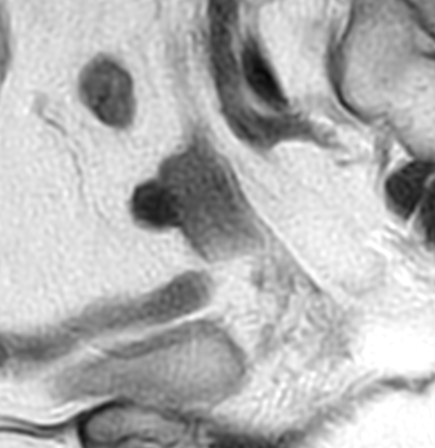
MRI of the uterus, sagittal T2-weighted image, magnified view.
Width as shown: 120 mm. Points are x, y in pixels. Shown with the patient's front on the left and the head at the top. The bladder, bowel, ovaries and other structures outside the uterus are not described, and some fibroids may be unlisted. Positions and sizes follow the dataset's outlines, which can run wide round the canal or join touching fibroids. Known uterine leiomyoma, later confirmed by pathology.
Findings: This image runs through the lateral part of the uterus. A subserosal fibroid measures 1.5 x 1.4 cm. More than half of it projects beyond the myometrium. On T2 it is hypointense relative to the myometrium.
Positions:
- Myometrium: (216, 216)
- Fibroid: (155, 207)
Impression: Subserosal uterine fibroid, 1.5 x 1.4 cm in this plane.